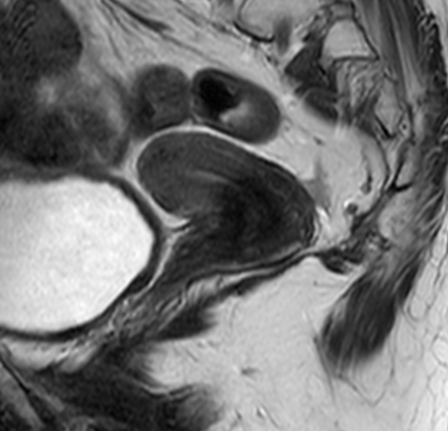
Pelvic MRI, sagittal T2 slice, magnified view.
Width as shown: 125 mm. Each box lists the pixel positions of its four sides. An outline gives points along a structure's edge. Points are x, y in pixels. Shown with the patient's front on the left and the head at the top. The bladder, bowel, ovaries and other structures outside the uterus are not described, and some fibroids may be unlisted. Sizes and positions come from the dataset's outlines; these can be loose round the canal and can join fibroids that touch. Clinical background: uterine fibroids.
This image runs along the endocervical canal and up the endometrial canal. A 7 mm nabothian cyst is seen.
Structures:
- Uterus with any fibroids: outline (181, 133) (221, 138) (289, 173) (310, 199) (310, 239) (249, 261) (178, 265) (176, 242) (216, 218) (160, 207) (138, 162) (157, 138)
- Endometrial and endocervical canal: outline (190, 171) (204, 171) (221, 176) (247, 193) (251, 193) (263, 204) (266, 213) (265, 228) (251, 246) (244, 240) (247, 216) (242, 193) (225, 181) (202, 179) (188, 173)
- Nabothian cyst: box left=240, top=247, right=262, bottom=262